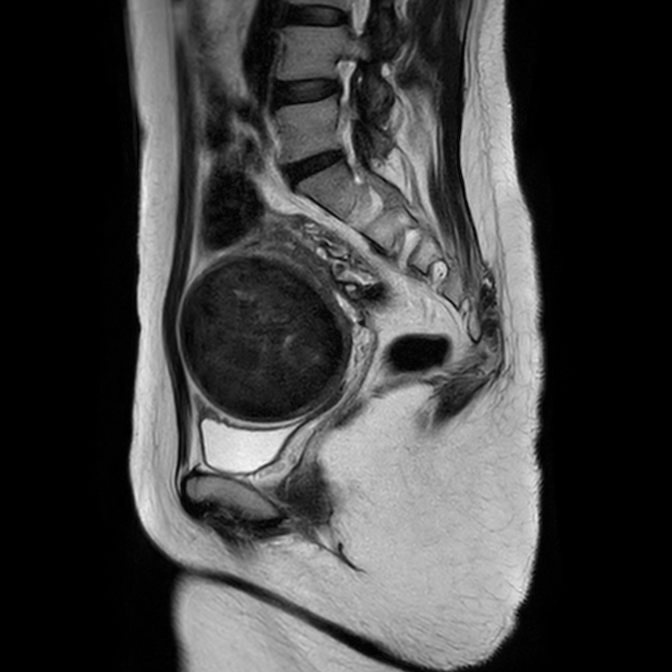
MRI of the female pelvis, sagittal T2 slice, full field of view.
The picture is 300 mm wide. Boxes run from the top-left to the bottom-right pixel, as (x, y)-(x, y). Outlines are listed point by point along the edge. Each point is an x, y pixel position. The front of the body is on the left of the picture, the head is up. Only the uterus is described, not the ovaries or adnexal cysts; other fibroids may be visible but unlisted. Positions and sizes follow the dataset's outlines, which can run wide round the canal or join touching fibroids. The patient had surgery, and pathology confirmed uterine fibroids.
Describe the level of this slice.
The plane lies through the lateral part of the uterus, away from the endometrium.
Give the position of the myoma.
Box (182, 259)-(341, 416).
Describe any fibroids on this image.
There is a 75 x 70 mm intramural/subserosal myoma. It bulges the serosal contour. On T2 it is hypointense relative to the myometrium.